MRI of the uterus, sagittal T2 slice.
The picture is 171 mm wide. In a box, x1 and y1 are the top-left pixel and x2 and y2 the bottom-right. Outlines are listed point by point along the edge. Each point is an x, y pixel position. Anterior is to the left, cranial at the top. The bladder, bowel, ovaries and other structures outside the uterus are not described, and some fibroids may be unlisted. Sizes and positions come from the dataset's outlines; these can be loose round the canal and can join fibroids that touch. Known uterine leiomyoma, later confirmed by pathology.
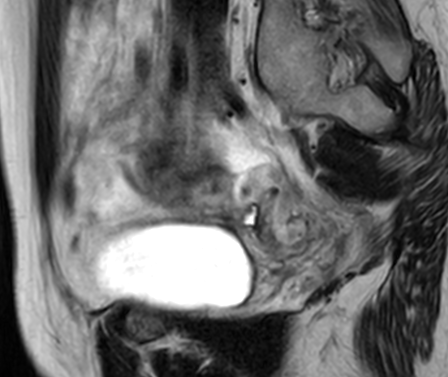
This image runs through the lateral part of the uterus.
The whole uterus occupies box x1=131 y1=141 x2=227 y2=203.